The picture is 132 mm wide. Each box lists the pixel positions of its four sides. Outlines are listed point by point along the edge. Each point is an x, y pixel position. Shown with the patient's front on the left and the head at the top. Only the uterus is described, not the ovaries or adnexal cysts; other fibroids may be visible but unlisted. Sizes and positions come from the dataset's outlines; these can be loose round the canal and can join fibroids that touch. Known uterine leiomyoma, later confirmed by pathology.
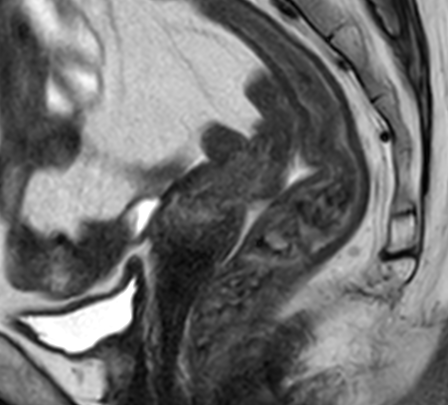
MRI of the female pelvis, sagittal T2 slice, magnified view.
Level: through the myometrium, with the endometrium out of plane.
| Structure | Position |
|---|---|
| uterus with any fibroids | outline (255, 136) (270, 140) (270, 156) (286, 168) (284, 185) (249, 207) (242, 228) (218, 240) (210, 262) (190, 287) (175, 289) (165, 267) (163, 212) (176, 183) (205, 163) (223, 161) |